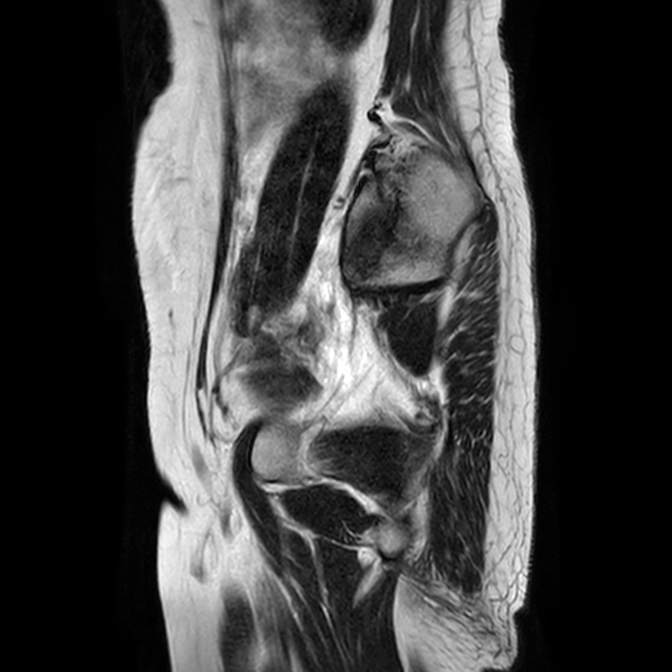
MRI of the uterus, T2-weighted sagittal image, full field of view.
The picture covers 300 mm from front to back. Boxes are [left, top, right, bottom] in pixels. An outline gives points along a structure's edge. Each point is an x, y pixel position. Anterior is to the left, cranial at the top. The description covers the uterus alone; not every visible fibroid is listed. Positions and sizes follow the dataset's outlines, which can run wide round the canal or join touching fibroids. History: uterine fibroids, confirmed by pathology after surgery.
Level: through fibroid tissue at the edge of the uterus. A fibroid measures 3.4 x 1.9 cm.
Fibroid: box [242, 369, 316, 408].